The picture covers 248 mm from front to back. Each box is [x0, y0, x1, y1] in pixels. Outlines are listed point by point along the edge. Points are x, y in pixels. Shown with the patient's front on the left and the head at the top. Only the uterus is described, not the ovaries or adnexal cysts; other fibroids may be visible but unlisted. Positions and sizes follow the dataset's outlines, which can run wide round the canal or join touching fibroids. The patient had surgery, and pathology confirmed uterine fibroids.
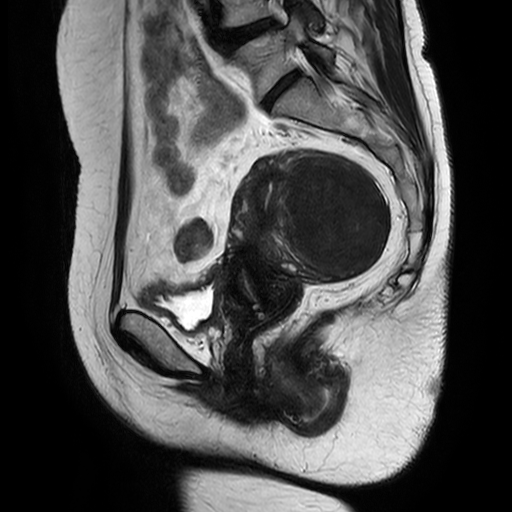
MRI of the uterus, sagittal T2 slice.
The slice passes through the endocervical canal and the edge of the endometrial canal. There is a 66 x 64 mm fibroid in the posterior uterine body. It is heterogeneous on T2, with areas of lower and higher signal. At least two nabothian cysts are seen, the largest 4 mm.
The uterus with any fibroids lies at box [222, 149, 391, 324].
Endocervical canal: outline 242,270 251,286 252,292 258,300 251,300 244,292 242,287.
The endometrium lies at outline 271,181 270,196 268,200 268,204 266,210 266,197 270,190 270,182.
The fibroid is seen at box [262, 154, 387, 281].
Nabothian cyst 1 is seen at box [258, 313, 264, 318].
Nabothian cyst 2 is seen at box [253, 305, 258, 308].